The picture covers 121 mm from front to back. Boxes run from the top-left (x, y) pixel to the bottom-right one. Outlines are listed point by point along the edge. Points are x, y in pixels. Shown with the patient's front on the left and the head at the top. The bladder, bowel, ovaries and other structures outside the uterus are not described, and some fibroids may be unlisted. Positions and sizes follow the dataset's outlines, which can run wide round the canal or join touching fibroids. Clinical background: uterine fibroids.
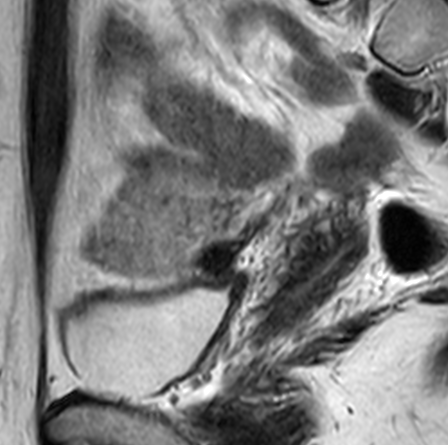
MRI of the pelvis, T2-weighted sagittal section.
This image runs through the lateral part of the uterus, away from the endometrium. There is a 15 x 9 mm fibroid at (211, 261). It is hypointense to the myometrium on T2.